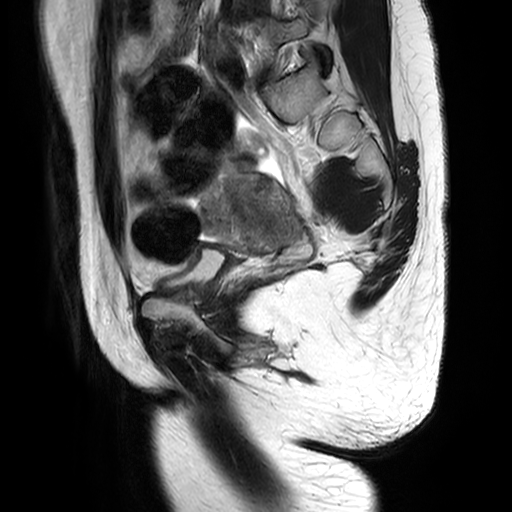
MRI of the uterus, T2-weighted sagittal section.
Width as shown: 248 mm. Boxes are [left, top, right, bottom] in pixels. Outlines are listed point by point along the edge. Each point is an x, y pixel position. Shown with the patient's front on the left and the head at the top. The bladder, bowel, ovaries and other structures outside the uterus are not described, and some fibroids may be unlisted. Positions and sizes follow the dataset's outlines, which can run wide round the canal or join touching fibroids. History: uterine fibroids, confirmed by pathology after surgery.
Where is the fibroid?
Box [235, 152, 257, 173].
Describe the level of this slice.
Level: through the lateral part of the uterus, away from the endometrium.
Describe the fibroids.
A 1.2 x 1.1 cm subserosal fibroid is seen at (246, 163). It is mostly exophytic.